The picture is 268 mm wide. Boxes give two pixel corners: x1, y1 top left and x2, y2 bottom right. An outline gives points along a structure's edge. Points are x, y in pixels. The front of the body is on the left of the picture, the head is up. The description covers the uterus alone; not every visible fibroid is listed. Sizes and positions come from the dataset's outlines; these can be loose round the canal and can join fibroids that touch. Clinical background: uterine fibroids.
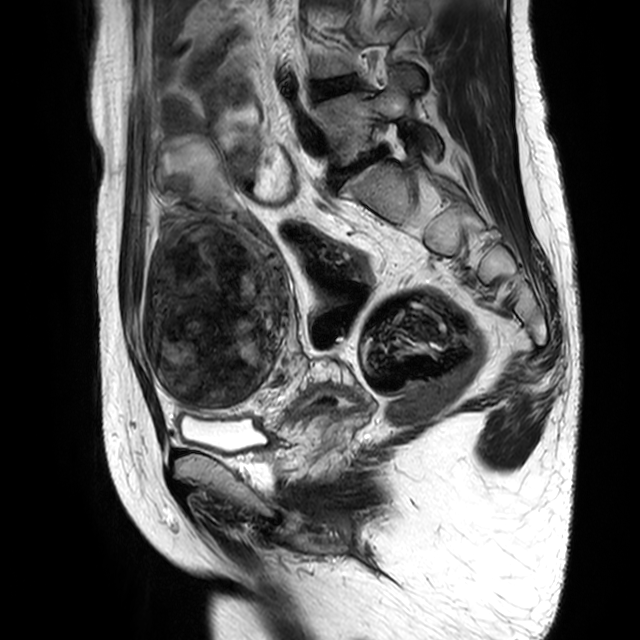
Pelvic MRI, sagittal T2 slice, whole slice.
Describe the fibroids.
An intramural/subserosal myoma measures 76 x 56 mm. It bulges the serosal contour.
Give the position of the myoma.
Box x1=143 y1=226 x2=275 y2=407.
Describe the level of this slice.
The slice passes through the lateral part of the uterus, away from the endometrium.